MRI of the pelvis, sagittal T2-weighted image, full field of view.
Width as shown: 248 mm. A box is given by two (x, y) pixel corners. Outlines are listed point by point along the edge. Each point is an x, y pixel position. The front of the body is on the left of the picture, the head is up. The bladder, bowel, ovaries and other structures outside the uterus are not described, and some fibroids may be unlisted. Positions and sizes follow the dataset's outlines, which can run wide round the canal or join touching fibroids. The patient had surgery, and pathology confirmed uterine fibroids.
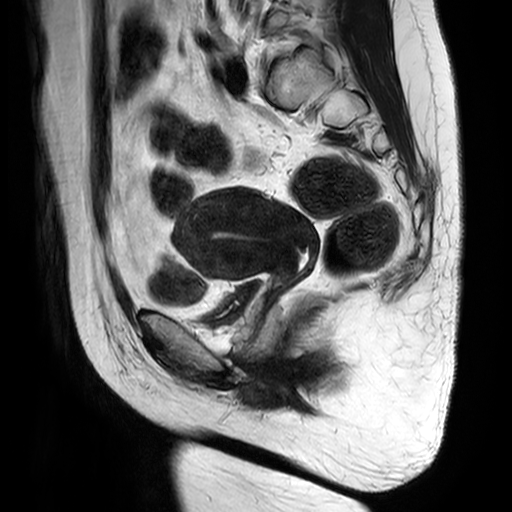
The slice passes along the endocervical canal and up the endometrial canal. The uterus is anteverted. Five fibroids are recorded on this image. Fibroid 1 at (241, 201): 9 x 6 mm, intramural, low in the posterior body, near the isthmus. Fibroid 2 at (230, 257): 8 x 7 mm, in the anterior uterine body. Fibroid 3 at (246, 259): 6 x 6 mm, intramural, in the anterior body just above the isthmus. Fibroid 4 at (211, 264): 6 x 5 mm, intramural, in the anterior fundus. Fibroid 5 at (205, 249): 3 x 3 mm.